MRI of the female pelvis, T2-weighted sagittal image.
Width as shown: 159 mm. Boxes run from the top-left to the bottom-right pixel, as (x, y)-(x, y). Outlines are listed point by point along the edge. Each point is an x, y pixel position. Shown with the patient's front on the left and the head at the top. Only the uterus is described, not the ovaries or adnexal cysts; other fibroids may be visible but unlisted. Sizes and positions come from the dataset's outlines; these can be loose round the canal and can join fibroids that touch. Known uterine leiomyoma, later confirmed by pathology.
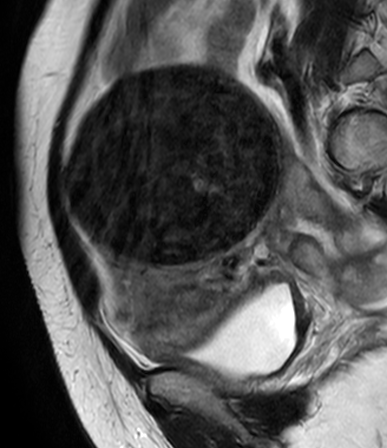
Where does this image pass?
The slice passes through the lateral part of the uterus, away from the endometrium.
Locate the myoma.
Box (64, 67)-(279, 263).
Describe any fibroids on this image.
There is a 91 x 84 mm myoma. It is hypointense to the myometrium on T2.